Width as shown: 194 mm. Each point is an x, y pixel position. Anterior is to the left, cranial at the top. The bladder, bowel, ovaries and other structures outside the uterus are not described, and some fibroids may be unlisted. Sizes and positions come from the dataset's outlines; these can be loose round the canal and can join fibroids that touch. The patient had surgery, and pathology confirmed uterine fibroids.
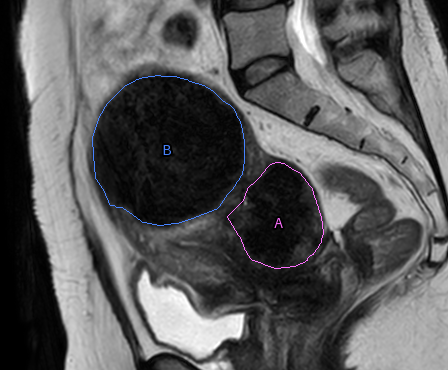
MRI of the uterus, sagittal T2-weighted image, with lettered outlines.
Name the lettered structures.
A: myoma 2
B: myoma 1
This image runs along the endocervical canal and up the endometrial canal. This slice shows at least three myomas. Myoma 1 at (167, 150): 68 x 67 mm, intramural/subserosal, in the posterior body and fundus. Myoma 2 at (279, 222): 46 x 42 mm, intramural/subserosal, low in the posterior body, near the isthmus. Myoma 3 at (213, 297): 17 x 13 mm, intramural/subserosal, low in the anterior body, near the isthmus. All are T2 hypointense to the myometrium.